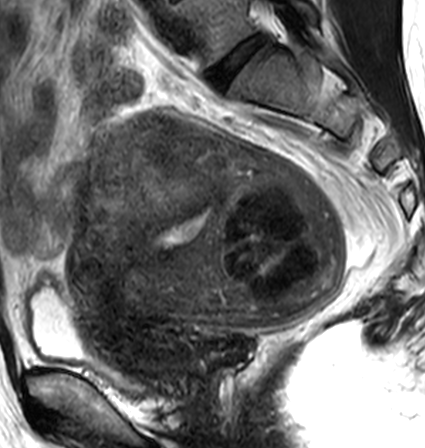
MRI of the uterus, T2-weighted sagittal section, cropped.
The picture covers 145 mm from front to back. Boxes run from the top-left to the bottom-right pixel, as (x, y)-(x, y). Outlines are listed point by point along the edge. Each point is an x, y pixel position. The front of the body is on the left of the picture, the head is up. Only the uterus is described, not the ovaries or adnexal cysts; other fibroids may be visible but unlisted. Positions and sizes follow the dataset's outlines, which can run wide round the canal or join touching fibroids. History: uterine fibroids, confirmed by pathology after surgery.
The plane lies through the body of the uterus and its endometrium. There is a 4.0 x 3.5 cm intramural fibroid. It lies 6 mm from the endometrium. It is T2 hypointense to the myometrium.